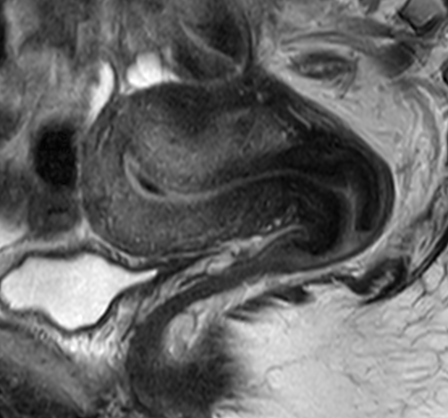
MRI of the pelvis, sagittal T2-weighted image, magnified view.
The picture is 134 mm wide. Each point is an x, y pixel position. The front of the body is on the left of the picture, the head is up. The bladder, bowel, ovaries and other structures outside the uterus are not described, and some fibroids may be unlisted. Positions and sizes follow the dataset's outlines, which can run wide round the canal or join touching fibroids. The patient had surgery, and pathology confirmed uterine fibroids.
Findings: The plane lies through the endometrial and endocervical canals. Anteverted uterus. The uterus is 92 x 59 mm on this image, fibroids included. A fibroid in the posterior uterine body at (191, 109) measures 19 x 16 mm. This slice cuts it off-center. It is T2 hypointense to the myometrium. Endometrial thickness is about 5 mm here.
Impression: Uterine fibroid, 19 x 16 mm in this plane.